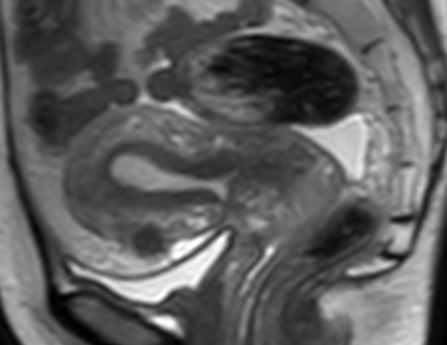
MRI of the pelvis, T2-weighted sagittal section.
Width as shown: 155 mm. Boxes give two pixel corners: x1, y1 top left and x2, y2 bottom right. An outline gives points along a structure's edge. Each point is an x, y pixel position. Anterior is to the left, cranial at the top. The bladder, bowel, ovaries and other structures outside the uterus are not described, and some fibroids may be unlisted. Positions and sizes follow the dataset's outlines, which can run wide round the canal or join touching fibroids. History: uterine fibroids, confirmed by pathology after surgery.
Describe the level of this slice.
Level: through the body of the uterus and its endometrium.
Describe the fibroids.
A fibroid in the anterior body at (150, 241) measures 1.4 x 1.3 cm. It is hypointense to the myometrium on T2.
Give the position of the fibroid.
Box x1=130 y1=221 x2=166 y2=257.
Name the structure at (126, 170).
Endometrium.
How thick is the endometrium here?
Endometrial thickness is about 10 mm here.